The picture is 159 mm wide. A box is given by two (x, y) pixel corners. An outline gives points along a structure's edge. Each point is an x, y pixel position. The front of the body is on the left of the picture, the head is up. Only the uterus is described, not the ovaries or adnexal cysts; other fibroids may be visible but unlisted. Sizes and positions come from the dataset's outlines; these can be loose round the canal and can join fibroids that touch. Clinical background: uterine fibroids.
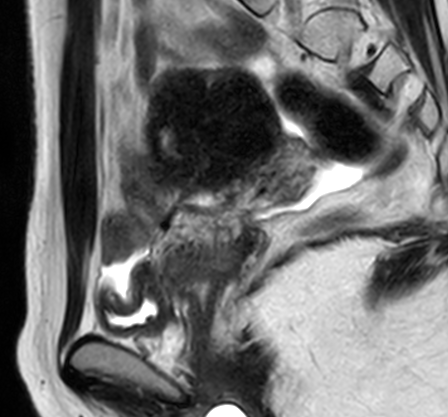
Pelvic MRI, T2-weighted sagittal image, magnified view.
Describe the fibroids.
A subserosal myoma measures 4.9 x 4.4 cm. It is mostly exophytic. It is hypointense to the myometrium on T2.
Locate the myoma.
Box (144, 67)-(280, 189).
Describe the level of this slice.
The slice passes through the lateral part of the uterus.